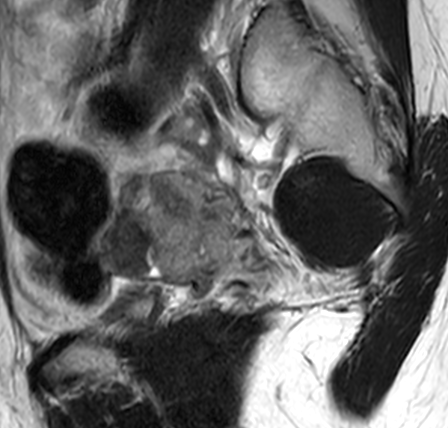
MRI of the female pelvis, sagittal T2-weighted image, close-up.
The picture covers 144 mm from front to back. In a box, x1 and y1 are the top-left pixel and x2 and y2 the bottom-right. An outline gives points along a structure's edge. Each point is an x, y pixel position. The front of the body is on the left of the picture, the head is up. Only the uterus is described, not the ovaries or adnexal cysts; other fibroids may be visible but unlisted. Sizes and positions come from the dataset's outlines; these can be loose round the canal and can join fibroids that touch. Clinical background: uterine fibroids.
Findings: The slice passes through the lateral part of the uterus, away from the endometrium. There is a 2.2 x 1.7 cm subserosal fibroid. It is mostly exophytic. It is hypointense to the myometrium on T2.
Structures:
- Whole uterus: box x1=103 y1=170 x2=275 y2=298
- Fibroid: box x1=103 y1=211 x2=150 y2=273
Impression: Subserosal uterine fibroid, 2.2 x 1.7 cm in this plane.